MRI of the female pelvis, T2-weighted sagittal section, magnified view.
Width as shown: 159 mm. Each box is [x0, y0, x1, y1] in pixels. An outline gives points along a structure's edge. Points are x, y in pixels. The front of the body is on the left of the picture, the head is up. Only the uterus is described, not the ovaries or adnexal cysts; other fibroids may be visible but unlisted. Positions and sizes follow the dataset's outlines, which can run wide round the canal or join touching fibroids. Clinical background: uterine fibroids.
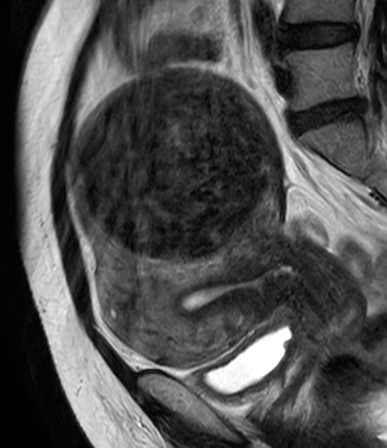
Level: through the endometrial canal. An intramural/subserosal fibroid measures 84 x 82 mm. It lies mostly within the myometrium and has a subserosal part. It is T2 hypointense to the myometrium. The endometrium is about 6 mm thick on this image.